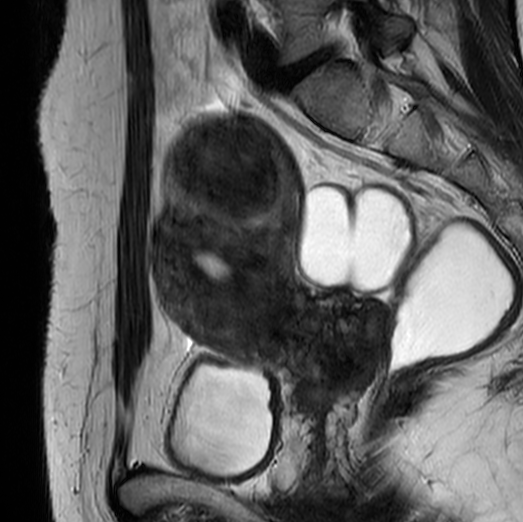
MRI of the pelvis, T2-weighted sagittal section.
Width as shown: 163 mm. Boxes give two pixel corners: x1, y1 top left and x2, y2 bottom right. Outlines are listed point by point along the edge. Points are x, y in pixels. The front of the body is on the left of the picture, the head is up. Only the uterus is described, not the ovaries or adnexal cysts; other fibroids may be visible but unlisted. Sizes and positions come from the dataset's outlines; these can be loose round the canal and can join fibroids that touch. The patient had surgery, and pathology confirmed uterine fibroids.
This image runs through the body of the uterus and its endometrium. There is a 36 x 30 mm intramural leiomyoma at the posterior fundus. It lies 12 mm from the endometrium. On T2 it is hypointense relative to the myometrium.
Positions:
- Uterus with any fibroids: outline 208,117 263,120 286,144 300,174 294,263 312,288 376,302 385,311 387,351 372,368 343,382 317,379 284,356 243,361 194,344 167,319 152,272 164,166 183,129
- Endometrium: box x1=192 y1=250 x2=231 y2=279
- Leiomyoma: outline 207,122 249,126 267,139 277,179 267,211 250,217 223,213 189,193 173,174 172,160 185,133